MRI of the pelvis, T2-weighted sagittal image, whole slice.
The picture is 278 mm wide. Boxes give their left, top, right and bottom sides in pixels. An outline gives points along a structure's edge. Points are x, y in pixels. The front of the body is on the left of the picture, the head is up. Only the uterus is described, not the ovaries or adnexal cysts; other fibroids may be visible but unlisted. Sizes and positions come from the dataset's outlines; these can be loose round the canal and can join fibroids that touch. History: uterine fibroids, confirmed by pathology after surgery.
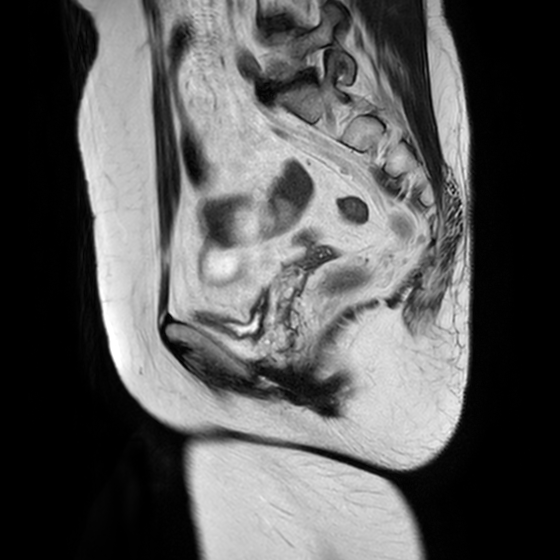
Level: through the lateral part of the uterus.
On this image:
- Uterus with any fibroids: box left=297, top=247, right=335, bottom=269